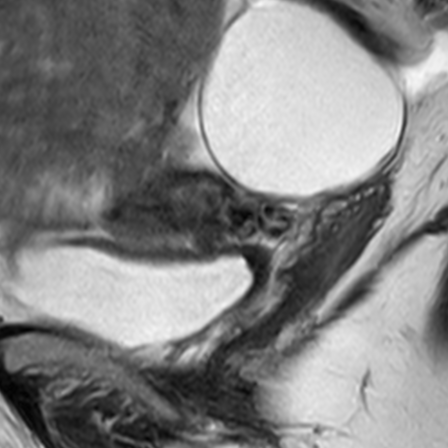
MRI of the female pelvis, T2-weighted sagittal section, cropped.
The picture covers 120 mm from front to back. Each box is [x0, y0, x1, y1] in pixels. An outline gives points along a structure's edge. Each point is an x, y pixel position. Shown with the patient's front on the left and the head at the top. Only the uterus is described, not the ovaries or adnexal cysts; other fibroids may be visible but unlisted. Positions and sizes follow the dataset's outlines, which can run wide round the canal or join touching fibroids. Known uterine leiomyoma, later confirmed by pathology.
This image runs through the lateral part of the uterus, away from the endometrium.
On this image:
- Uterus: box [103, 175, 247, 245]